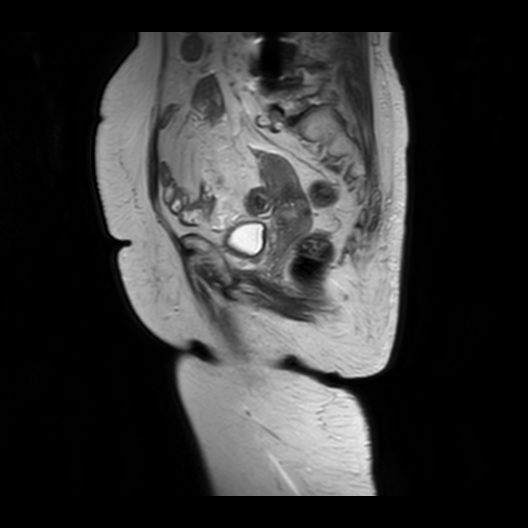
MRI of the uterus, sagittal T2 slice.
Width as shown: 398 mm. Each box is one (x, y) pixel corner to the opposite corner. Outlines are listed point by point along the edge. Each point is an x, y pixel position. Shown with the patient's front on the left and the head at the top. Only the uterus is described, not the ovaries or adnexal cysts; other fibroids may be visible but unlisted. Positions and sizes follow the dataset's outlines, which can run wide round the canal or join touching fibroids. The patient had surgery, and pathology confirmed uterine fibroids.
Findings: The plane lies through the myometrium, with the endometrium out of plane. There is a 6 x 5 mm intramural/subserosal myoma. It lies mostly within the myometrium and has a subserosal part.
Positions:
- Uterus with any fibroids: box (260, 154) to (311, 235)
- Myoma: box (303, 209) to (310, 214)
Impression: Intramural/subserosal uterine myoma, 6 x 5 mm in this plane.